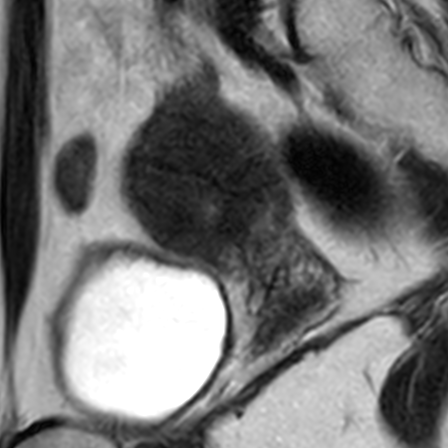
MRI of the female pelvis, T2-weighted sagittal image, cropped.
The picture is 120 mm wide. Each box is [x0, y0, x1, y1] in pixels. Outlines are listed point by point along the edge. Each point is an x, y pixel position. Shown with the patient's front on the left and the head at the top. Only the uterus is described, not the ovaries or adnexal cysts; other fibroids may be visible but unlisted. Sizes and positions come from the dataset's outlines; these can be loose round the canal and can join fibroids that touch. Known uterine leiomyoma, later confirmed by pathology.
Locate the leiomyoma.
Box [135, 122, 266, 229].
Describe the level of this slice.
The slice passes through the lateral part of the uterus, away from the endometrium.
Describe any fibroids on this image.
A 3.6 x 3.1 cm intramural leiomyoma is seen. It is hypointense to the myometrium on T2.